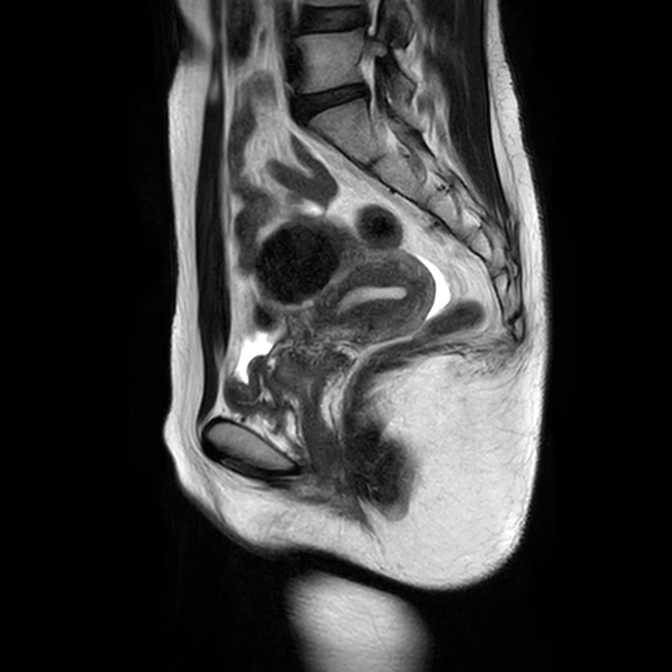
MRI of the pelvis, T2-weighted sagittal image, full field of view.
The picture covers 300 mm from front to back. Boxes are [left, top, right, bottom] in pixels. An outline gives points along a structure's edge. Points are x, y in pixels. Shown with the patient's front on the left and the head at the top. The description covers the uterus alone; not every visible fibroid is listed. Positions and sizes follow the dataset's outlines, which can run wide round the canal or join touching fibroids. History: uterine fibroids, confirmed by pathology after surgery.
Findings: Level: through the body of the uterus and its endometrium. A 3.8 x 3.5 cm myoma is seen low in the anterior body, near the isthmus. This slice cuts it off-center. It is hypointense to the myometrium on T2. Endometrial thickness is about 5 mm here.
Structures:
- Uterus: outline 302,217 342,227 361,246 395,249 421,263 433,294 419,328 384,340 332,342 316,334 306,314 267,311 261,305 256,265 260,249 269,235
- Endometrium: outline 391,287 406,288 406,291 403,296 398,299 368,299 346,308 341,312 337,310 340,302 357,288
- Myoma: outline 301,225 329,240 339,268 306,300 280,301 258,278 258,255 269,235
Impression: Uterine myoma, 3.8 x 3.5 cm in this plane.